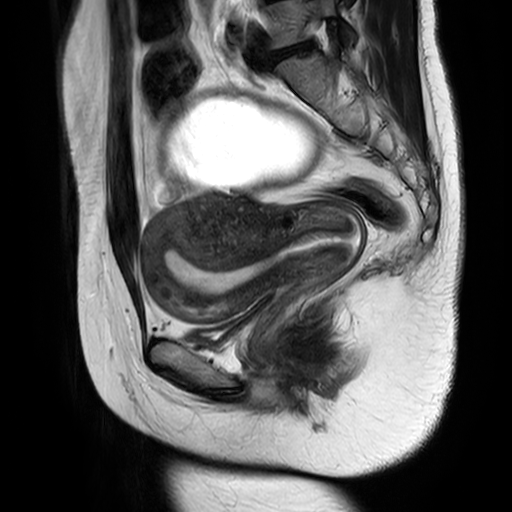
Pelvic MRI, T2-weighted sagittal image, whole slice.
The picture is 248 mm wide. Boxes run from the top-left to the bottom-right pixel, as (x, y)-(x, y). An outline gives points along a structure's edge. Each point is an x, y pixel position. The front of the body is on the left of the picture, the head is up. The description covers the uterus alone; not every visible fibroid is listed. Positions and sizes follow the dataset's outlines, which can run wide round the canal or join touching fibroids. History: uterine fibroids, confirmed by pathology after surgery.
This image runs along the endocervical canal and up the endometrial canal. The uterus lies anteverted. In this plane the uterus measures 104 x 62 mm, fibroids included. Five fibroids are recorded on this image. Fibroid 1: 37 x 28 mm, in the posterior uterine body. Fibroid 2: 14 x 8 mm, in the anterior uterine body, T2 hypointense to the myometrium. Fibroid 3: 6 x 6 mm, intramural, in the posterior isthmus. Fibroid 4: 6 x 5 mm, intramural, in the anterior body just below the fundus. Fibroid 5: 6 x 5 mm, intramural, at the anterior fundus. There is a nabothian cyst of 3 mm.
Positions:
- Uterus: outline (212, 191) (232, 191) (270, 205) (332, 205) (351, 223) (351, 254) (340, 267) (273, 287) (216, 322) (177, 319) (157, 304) (144, 279) (144, 230) (154, 215)
- Endometrial and endocervical canal: outline (313, 232) (349, 233) (353, 236) (353, 244) (352, 246) (321, 245) (303, 253) (289, 255) (257, 275) (220, 293) (209, 293) (184, 286) (171, 273) (166, 262) (166, 251) (172, 249) (194, 268) (226, 273) (253, 266) (291, 245) (300, 237)
- Fibroid 1: outline (208, 201) (239, 201) (256, 207) (265, 219) (263, 232) (229, 252) (206, 252) (194, 239) (190, 218) (198, 204)
- Fibroid 2: outline (191, 291) (197, 292) (209, 298) (211, 300) (211, 304) (207, 308) (196, 308) (185, 305) (184, 300)
- Fibroid 3: box (281, 217)-(292, 228)
- Fibroid 4: box (161, 287)-(170, 299)
- Fibroid 5: box (149, 272)-(158, 281)
- Nabothian cyst: box (334, 236)-(339, 241)